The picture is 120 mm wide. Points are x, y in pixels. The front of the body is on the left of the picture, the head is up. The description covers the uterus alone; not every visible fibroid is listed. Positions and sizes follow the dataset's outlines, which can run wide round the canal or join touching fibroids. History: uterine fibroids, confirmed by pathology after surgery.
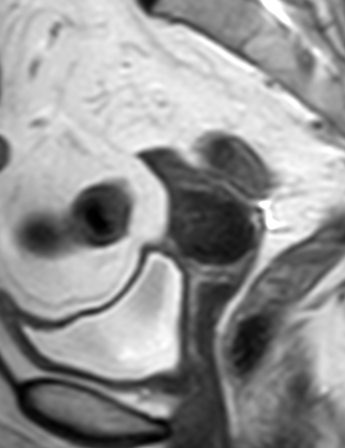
MRI of the pelvis, T2-weighted sagittal image, cropped.
Level: through the lateral part of the uterus. A 30 x 23 mm intramural/subserosal leiomyoma is seen. It bulges the serosal contour. On T2 it is hypointense relative to the myometrium.
Structures:
- Myometrium: (178, 176)
- Leiomyoma: (214, 230)